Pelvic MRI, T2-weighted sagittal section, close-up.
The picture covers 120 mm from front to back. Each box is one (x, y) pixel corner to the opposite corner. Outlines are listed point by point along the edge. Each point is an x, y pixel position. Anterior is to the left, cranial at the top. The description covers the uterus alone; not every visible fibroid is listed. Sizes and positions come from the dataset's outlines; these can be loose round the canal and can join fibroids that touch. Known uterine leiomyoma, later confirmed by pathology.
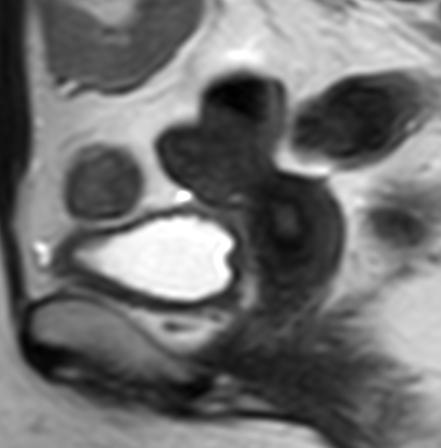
The slice passes through the uterine canal.
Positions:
- Uterus with any fibroids: box (155, 119) to (332, 288)
- Uterine canal (part 1): box (272, 205) to (299, 232)
- Uterine canal (part 2): box (180, 141) to (196, 152)